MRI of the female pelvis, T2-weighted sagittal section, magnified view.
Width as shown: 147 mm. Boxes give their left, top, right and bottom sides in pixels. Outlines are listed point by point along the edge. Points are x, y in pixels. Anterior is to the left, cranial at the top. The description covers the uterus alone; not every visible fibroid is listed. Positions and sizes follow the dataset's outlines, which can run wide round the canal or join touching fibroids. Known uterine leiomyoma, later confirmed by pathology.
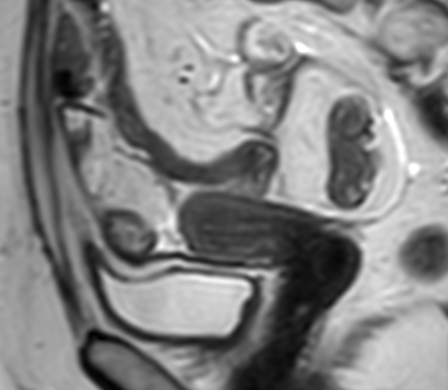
The plane lies through the body of the uterus and its endometrium. A 6 x 3 mm leiomyoma is seen.
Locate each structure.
The whole uterus occupies box left=179, top=191, right=359, bottom=307.
The endometrium occupies outline (207, 223) (214, 226) (235, 226) (237, 223) (283, 223) (288, 226) (294, 235) (281, 226) (272, 226) (269, 228) (205, 228).
The leiomyoma is seen at box left=211, top=239, right=226, bottom=249.